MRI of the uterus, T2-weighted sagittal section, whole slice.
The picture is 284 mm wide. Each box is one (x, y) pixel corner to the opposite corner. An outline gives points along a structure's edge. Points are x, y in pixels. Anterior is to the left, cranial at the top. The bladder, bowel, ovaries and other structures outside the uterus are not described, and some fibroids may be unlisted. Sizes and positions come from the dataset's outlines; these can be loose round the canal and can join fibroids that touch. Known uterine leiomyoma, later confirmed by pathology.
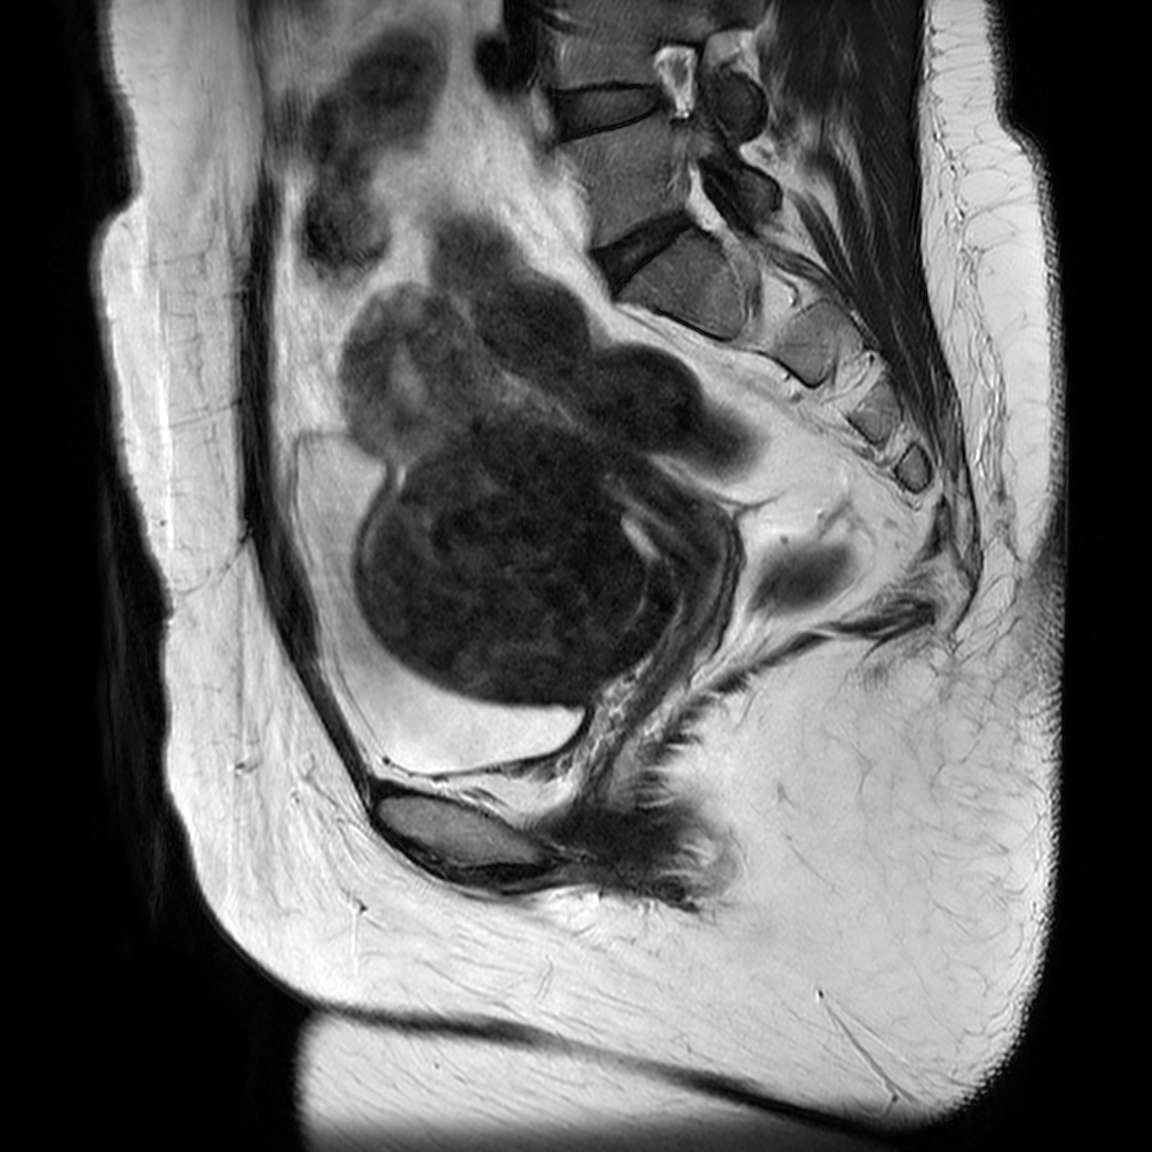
The slice passes through the endometrial canal. A leiomyoma in the anterior body measures 77 x 61 mm. On T2 it is hypointense relative to the myometrium.
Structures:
- Uterus: outline 402,285 456,301 517,387 663,478 710,535 711,572 689,593 674,590 669,625 599,688 483,693 424,666 374,623 371,548 410,467 361,441 342,417 337,363 368,302
- Endometrial canal: outline 402,342 425,383 428,404 414,407 392,384 395,356
- Endocervical canal: outline 614,488 653,513 678,538 673,538 650,519 622,503 614,495
- Leiomyoma: outline 473,447 522,451 580,477 663,556 674,587 670,623 603,686 483,693 424,666 375,625 371,548 410,467